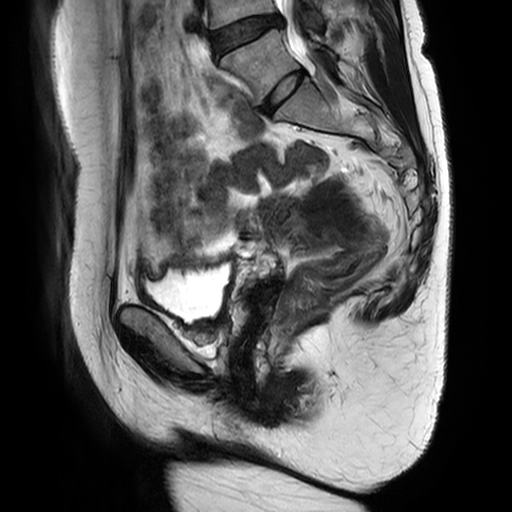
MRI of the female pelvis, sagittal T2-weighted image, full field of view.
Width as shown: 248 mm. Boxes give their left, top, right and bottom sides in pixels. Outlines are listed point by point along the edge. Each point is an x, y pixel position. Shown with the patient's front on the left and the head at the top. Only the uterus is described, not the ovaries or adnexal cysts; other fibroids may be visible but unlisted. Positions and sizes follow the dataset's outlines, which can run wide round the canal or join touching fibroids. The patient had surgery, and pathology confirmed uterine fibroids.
This image runs through the lateral part of the uterus. A 2.9 x 2.6 cm fibroid is seen. It is about isointense to the myometrium on T2.
The whole uterus occupies outline (264, 281) (277, 281) (281, 284) (281, 287) (265, 303) (255, 302) (253, 299) (256, 287).
Fibroid: outline (327, 181) (341, 183) (358, 195) (360, 218) (349, 233) (315, 232) (304, 218) (302, 205) (310, 192).